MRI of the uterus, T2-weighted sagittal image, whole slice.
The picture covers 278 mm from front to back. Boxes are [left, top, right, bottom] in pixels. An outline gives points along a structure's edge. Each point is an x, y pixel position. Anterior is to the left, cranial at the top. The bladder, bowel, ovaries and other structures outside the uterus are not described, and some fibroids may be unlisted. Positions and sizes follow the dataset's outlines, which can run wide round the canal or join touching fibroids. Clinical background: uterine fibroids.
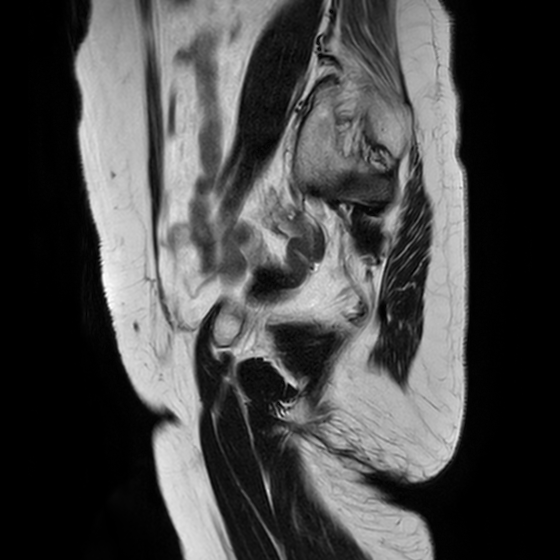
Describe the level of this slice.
The slice passes through a fibroid, away from the endometrium.
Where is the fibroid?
Box [252, 271, 278, 294].
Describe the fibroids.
A fibroid at (266, 281) measures 1.4 x 1.2 cm. It is larger on neighboring slices. It is hypointense to the myometrium on T2.